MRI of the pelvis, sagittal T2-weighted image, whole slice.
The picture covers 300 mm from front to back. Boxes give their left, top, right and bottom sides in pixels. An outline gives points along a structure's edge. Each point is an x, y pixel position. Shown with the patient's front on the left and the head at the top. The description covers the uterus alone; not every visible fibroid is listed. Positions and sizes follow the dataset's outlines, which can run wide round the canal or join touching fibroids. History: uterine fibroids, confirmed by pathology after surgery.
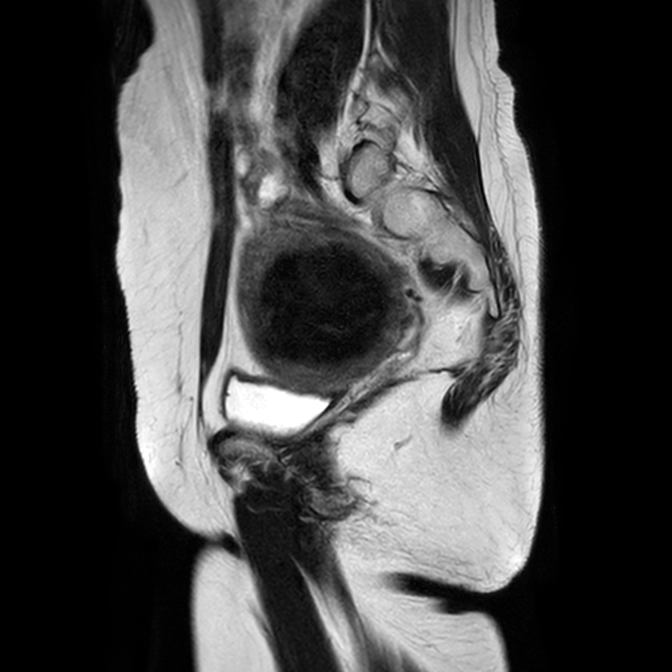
Level: through the lateral part of the uterus. There is a 6.1 x 6.0 cm leiomyoma. It is T2 hypointense to the myometrium.
The uterus is seen at outline (269, 216) (347, 228) (390, 253) (410, 274) (415, 291) (402, 328) (381, 366) (359, 384) (328, 392) (300, 391) (274, 379) (250, 354) (239, 323) (235, 283) (244, 242).
Leiomyoma: outline (329, 240) (352, 247) (373, 268) (389, 305) (384, 333) (372, 350) (330, 366) (274, 355) (263, 342) (269, 322) (261, 281) (267, 266) (285, 246).